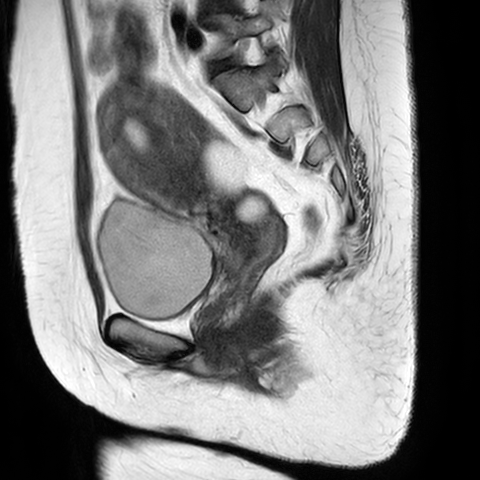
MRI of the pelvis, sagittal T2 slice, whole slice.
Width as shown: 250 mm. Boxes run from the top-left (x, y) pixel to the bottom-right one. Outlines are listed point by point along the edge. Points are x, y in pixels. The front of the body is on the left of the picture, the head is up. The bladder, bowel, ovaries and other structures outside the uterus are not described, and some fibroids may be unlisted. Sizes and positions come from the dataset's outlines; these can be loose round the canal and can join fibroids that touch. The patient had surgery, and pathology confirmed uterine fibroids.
The slice passes through the endometrial canal. An 18 mm nabothian cyst is seen.
[{"name": "uterus with any fibroids", "at": "outline 132,74 160,79 199,114 205,128 199,166 215,191 234,196 247,186 272,201 286,232 282,251 266,269 227,272 218,263 213,238 198,221 141,198 118,180 103,156 98,100 114,82"}, {"name": "endometrium", "at": "box (124, 119) to (148, 152)"}, {"name": "nabothian cyst", "at": "box (237, 195) to (269, 221)"}]